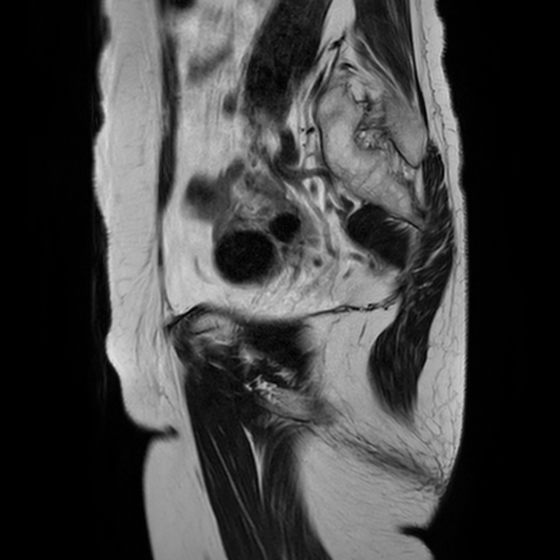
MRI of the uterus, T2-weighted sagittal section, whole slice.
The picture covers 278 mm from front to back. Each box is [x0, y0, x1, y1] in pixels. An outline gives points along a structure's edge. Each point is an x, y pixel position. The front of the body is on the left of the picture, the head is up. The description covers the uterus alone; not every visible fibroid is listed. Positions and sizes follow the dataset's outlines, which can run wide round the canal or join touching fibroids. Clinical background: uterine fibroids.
The plane lies through the lateral part of the uterus, away from the endometrium. At least two fibroids are seen. Fibroid 1: 3.2 x 2.7 cm, intramural/subserosal. Fibroid 2: 1.6 x 1.6 cm, intramural. Both are hypointense to the myometrium on T2.
The uterus lies at outline 259,186 282,187 307,207 317,226 318,250 306,265 290,273 265,281 231,283 219,275 213,257 218,223 247,189.
Fibroid 1: outline 247,232 260,234 274,244 274,262 264,274 252,281 228,282 217,270 213,257 215,246 223,237.
Fibroid 2: outline 282,213 295,215 299,220 299,228 296,230 294,239 291,242 279,240 271,229 271,220 275,215.